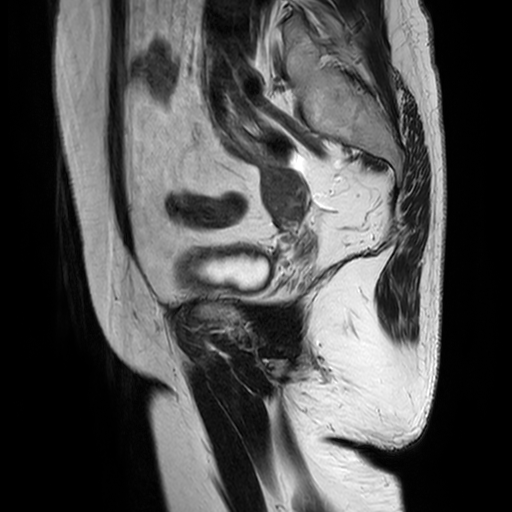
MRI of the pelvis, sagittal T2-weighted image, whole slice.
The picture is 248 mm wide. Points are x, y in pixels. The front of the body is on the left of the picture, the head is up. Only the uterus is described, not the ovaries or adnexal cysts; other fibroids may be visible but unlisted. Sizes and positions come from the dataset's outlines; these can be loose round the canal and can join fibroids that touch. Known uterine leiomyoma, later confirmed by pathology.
The slice passes through the lateral part of the uterus.
[{"name": "myometrium", "at": "(284, 194)"}]